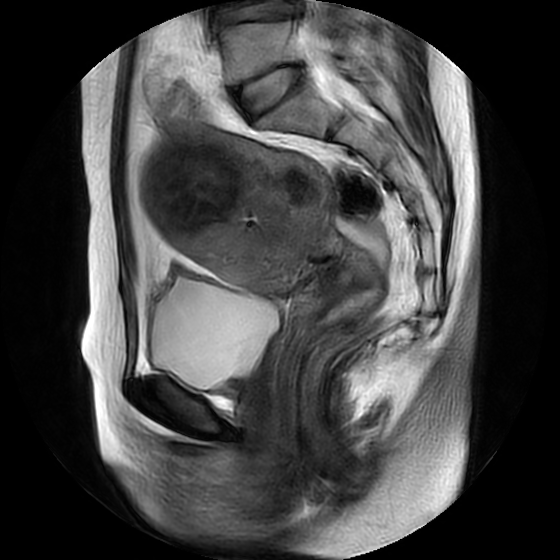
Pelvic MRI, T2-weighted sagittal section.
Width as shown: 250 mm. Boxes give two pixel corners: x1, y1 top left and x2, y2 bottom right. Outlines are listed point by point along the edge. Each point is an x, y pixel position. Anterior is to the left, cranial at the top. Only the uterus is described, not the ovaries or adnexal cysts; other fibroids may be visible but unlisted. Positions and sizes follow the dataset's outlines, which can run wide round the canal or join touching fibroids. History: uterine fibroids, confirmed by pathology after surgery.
The slice passes through the edge of the endometrial canal. At least two fibroids are seen. Fibroid 1 at (191, 187): 45 x 43 mm, in the fundus. Fibroid 2 at (304, 192): 20 x 16 mm, intramural, in the posterior body. Both are T2 hypointense to the myometrium. Fibroid 1 is larger on neighboring slices.